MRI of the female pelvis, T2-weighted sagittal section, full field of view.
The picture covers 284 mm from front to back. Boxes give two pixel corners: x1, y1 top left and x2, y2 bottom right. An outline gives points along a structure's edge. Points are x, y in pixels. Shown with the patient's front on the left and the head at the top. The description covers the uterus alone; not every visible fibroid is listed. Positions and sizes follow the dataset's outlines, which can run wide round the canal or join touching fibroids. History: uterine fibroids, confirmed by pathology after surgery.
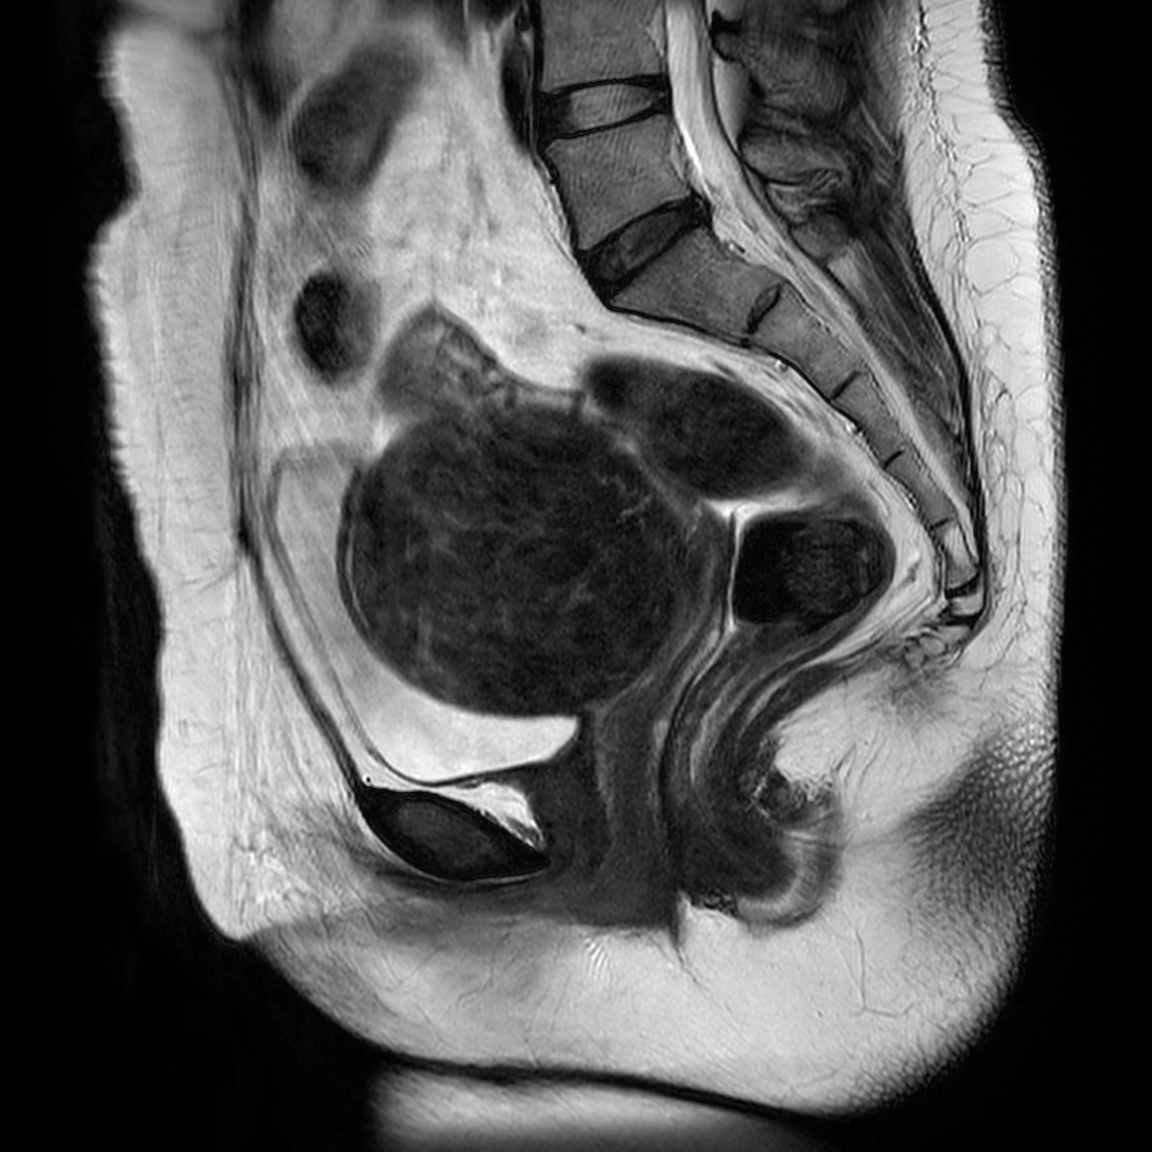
The plane lies through the lateral part of the uterus. There is an 8.5 x 7.8 cm myoma. It is hypointense to the myometrium on T2.